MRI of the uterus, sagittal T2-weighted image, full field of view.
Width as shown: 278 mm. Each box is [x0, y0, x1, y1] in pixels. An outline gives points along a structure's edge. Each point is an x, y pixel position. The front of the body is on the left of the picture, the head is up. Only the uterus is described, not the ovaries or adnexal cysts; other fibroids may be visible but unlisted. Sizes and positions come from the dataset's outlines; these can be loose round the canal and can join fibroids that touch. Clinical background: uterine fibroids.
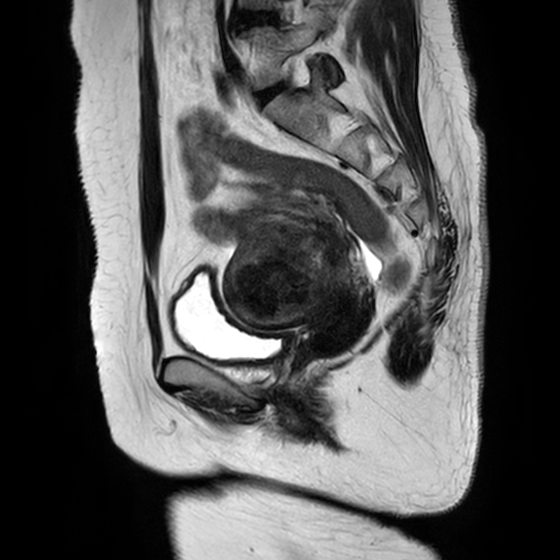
The plane lies through the myometrium beside the endometrial canal. A 59 x 48 mm intramural/subserosal leiomyoma is seen. It lies mostly within the myometrium and has a subserosal part. It is heterogeneous on T2, with areas of lower and higher signal.
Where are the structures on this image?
Uterus with any fibroids: box [222, 202, 372, 351].
The leiomyoma lies at box [225, 222, 334, 323].